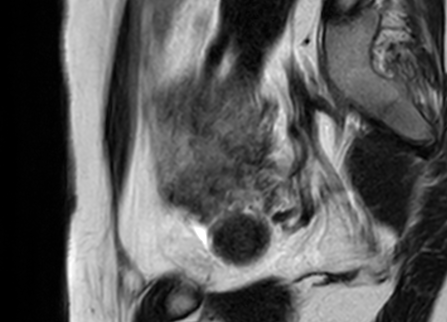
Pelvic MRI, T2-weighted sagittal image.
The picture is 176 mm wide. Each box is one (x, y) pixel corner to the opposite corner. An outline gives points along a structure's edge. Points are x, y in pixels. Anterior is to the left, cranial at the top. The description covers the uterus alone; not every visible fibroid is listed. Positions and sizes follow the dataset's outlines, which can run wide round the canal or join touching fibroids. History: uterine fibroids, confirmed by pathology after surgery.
The plane lies through the lateral part of the uterus, away from the endometrium. There is a 25 x 23 mm subserosal myoma at (240, 237). More than half of it projects beyond the myometrium.